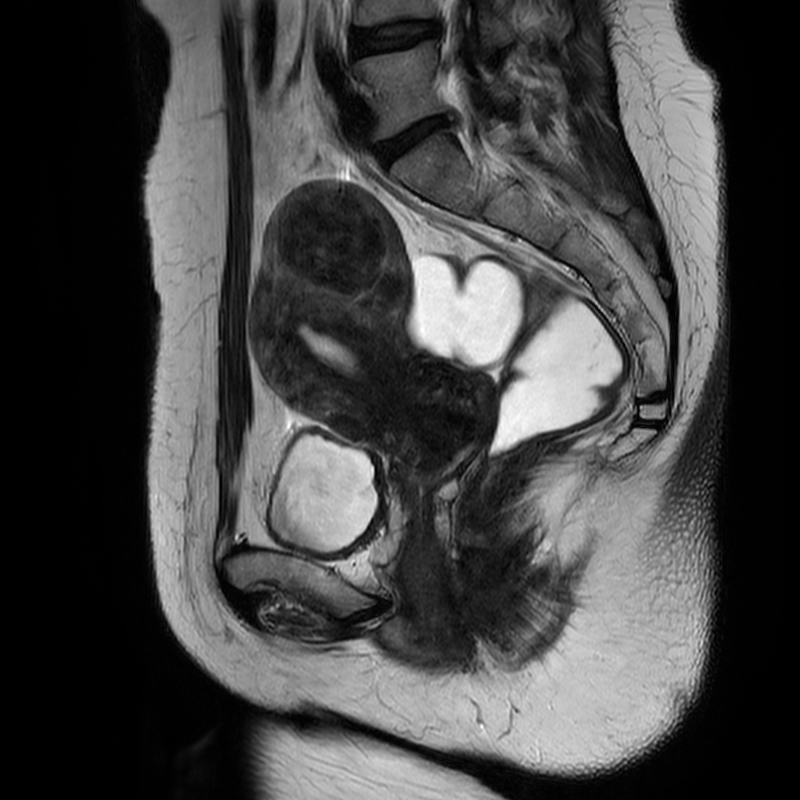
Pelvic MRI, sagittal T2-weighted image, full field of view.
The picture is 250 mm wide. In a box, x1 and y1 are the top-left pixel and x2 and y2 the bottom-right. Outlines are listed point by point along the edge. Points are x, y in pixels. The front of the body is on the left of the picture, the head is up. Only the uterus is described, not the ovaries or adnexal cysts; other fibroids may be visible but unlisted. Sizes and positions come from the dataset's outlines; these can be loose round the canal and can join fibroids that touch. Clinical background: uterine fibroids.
This image runs through the body of the uterus and its endometrium. Two leiomyomas are recorded on this image. Leiomyoma 1: 35 x 30 mm, intramural, at the posterior fundus. Leiomyoma 2: 10 x 8 mm, intramural, in the posterior uterine body. Both are T2 hypointense to the myometrium. Leiomyoma 1 lies 12 mm from the endometrium.
Positions:
- Uterus: box x1=249 y1=179 x2=498 y2=468
- Endometrial canal: outline 302,324 339,341 352,351 359,360 355,375 348,378 319,362 303,342 298,328
- Leiomyoma 1: box x1=279 y1=190 x2=386 y2=295
- Leiomyoma 2: box x1=373 y1=272 x2=402 y2=300